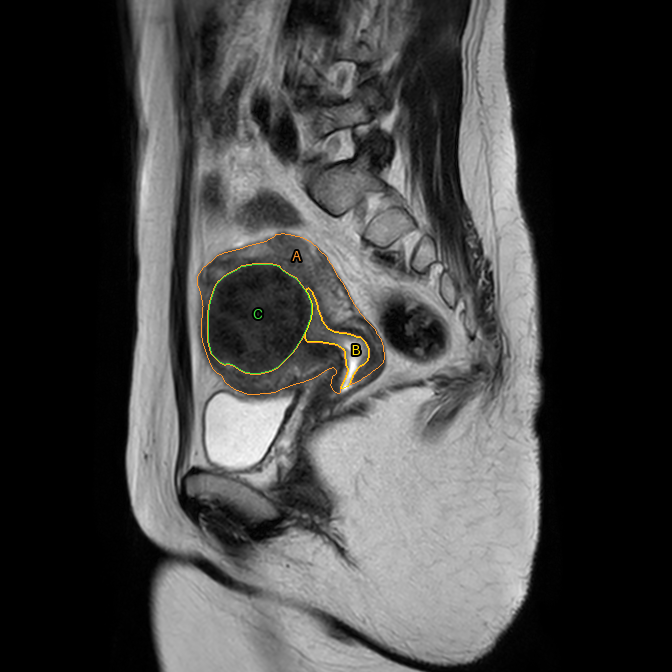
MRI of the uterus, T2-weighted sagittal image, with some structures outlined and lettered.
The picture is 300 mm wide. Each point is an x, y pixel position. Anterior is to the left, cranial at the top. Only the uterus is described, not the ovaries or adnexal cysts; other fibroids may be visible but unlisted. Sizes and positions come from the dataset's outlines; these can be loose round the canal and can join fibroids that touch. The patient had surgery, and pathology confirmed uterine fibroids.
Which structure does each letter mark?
A: myometrium and cervical stroma
B: endometrial and endocervical canal
C: fibroid
Level: through the endometrial and endocervical canals. A fibroid in the anterior body measures 51 x 47 mm. It is hypointense to the myometrium on T2.